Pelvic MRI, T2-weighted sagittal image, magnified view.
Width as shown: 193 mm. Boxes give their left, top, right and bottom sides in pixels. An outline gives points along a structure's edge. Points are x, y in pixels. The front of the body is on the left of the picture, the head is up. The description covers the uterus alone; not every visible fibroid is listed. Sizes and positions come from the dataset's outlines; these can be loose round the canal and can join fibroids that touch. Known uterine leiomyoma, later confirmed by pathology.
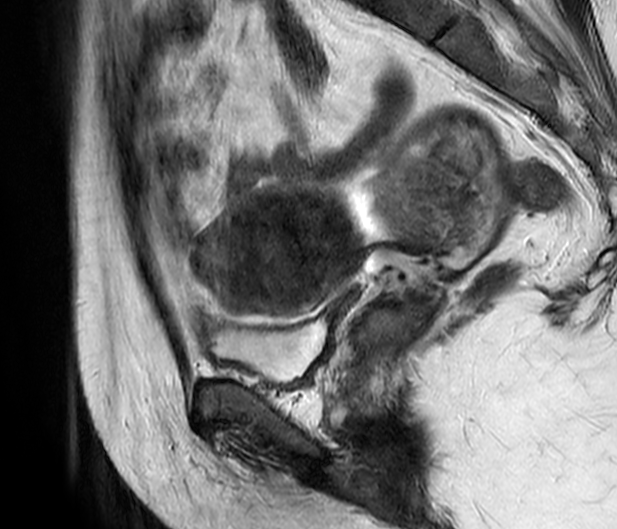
The plane lies through the lateral part of the uterus, away from the endometrium. There is a 5.7 x 4.2 cm fibroid. It is T2 hypointense to the myometrium.
[{"name": "uterus with any fibroids (part 1)", "at": "outline (439, 107) (474, 113) (505, 148) (508, 212) (475, 254) (429, 258) (405, 251) (371, 209) (373, 178) (412, 124)"}, {"name": "uterus with any fibroids (part 2)", "at": "outline (408, 307) (420, 307) (424, 315) (403, 341) (372, 344) (362, 335) (361, 329) (373, 313)"}, {"name": "fibroid", "at": "outline (282, 183) (342, 192) (368, 260) (310, 312) (224, 313) (191, 272) (193, 234) (241, 190)"}]